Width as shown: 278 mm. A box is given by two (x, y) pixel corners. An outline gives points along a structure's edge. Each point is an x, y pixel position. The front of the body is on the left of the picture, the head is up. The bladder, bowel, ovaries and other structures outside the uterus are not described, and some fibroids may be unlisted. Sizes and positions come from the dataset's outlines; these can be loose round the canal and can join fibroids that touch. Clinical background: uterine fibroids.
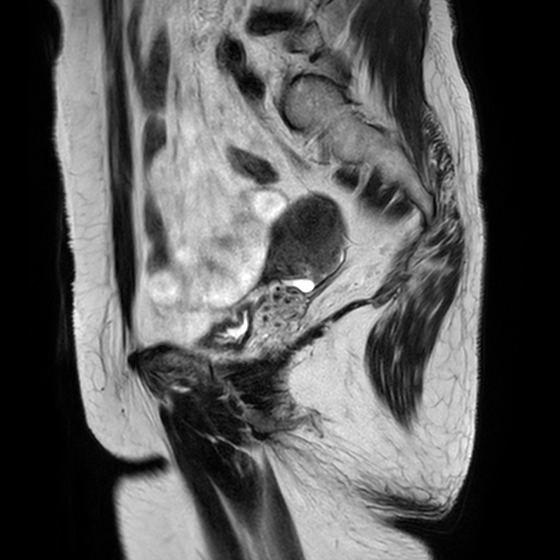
MRI of the pelvis, sagittal T2-weighted image, full field of view.
Level: through the lateral part of the uterus, away from the endometrium. A 25 x 23 mm intramural myoma is seen. It is T2 hypointense to the myometrium.
[{"name": "uterus with any fibroids", "at": "box (254, 189)-(347, 288)"}, {"name": "myoma", "at": "box (287, 195)-(335, 244)"}]